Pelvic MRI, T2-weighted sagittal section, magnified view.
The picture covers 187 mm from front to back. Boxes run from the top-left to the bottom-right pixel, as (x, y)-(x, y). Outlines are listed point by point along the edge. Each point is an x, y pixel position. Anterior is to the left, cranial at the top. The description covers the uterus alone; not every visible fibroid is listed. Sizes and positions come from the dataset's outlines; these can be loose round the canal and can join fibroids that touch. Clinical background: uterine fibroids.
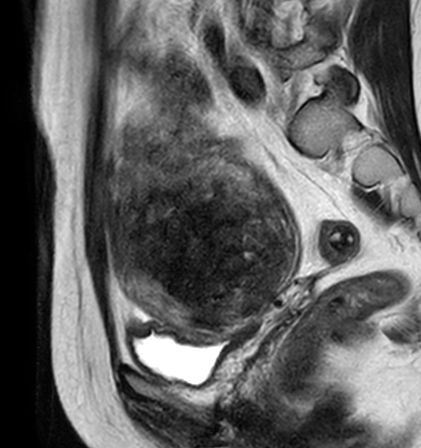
Level: through the lateral part of the uterus, away from the endometrium. There is a 73 x 69 mm fibroid. It has heterogeneous T2 signal.
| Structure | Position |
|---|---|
| uterus | outline (148, 105) (179, 110) (245, 151) (283, 192) (294, 215) (301, 247) (295, 274) (267, 309) (240, 329) (203, 334) (161, 321) (129, 299) (121, 285) (106, 211) (109, 147) (126, 118) |
| fibroid | outline (210, 159) (226, 160) (257, 178) (281, 205) (292, 238) (283, 280) (253, 313) (226, 322) (198, 319) (183, 310) (151, 278) (139, 253) (142, 201) (187, 167) |